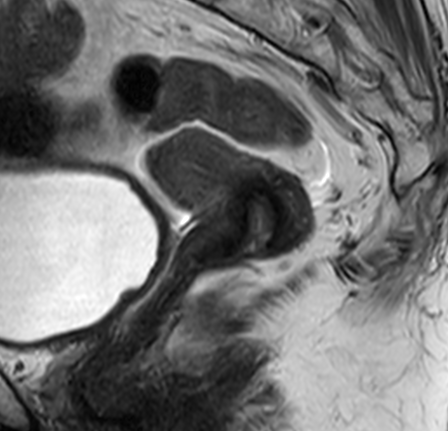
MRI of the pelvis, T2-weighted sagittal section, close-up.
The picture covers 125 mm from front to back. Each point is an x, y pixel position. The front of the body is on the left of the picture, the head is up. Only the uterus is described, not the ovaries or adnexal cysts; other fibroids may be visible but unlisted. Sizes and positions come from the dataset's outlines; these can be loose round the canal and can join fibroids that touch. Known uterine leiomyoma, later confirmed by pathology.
Level: through the endocervical canal and the edge of the endometrial canal. A myoma measures 3 x 2 mm. There are nabothian cysts, up to 5 mm.
Myometrium: (233, 178).
The endocervical canal lies at (261, 219).
The endometrium lies at (190, 164).
The myoma lies at (183, 202).
Nabothian cyst 1 lies at (251, 247).
Nabothian cyst 2: (265, 237).